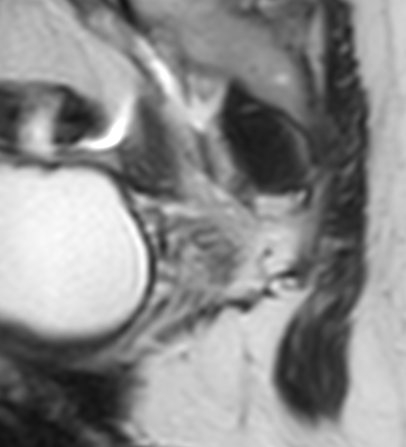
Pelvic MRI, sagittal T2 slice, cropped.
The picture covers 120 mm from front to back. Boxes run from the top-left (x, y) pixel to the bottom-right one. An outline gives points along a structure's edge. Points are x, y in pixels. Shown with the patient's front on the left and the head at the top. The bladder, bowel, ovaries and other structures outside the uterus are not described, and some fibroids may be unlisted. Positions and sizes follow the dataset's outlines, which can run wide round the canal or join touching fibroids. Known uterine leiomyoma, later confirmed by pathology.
The plane lies through the lateral part of the uterus, away from the endometrium.
The uterus with any fibroids lies at outline 145,99 152,99 164,121 166,140 178,162 178,190 152,190 135,183 126,169 126,150 140,150 147,142.